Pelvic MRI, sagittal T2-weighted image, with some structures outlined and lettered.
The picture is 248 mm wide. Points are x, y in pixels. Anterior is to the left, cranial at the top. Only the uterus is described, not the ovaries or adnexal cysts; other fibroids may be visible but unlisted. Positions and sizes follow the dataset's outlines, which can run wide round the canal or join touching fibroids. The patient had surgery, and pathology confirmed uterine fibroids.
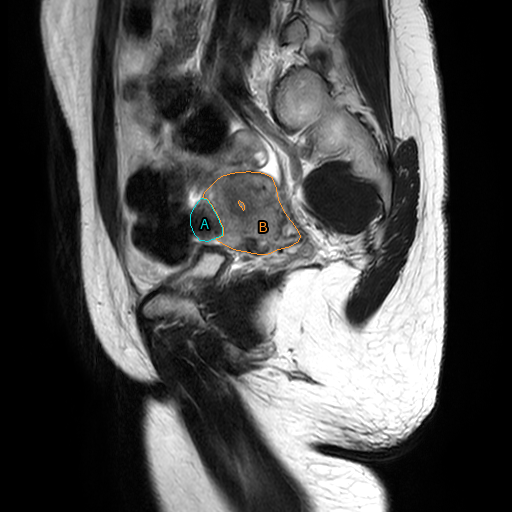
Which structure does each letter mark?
A: fibroid
B: myometrium
This image runs through the myometrium, at the margin of the endometrial canal. There is a 2.2 x 1.6 cm subserosal fibroid off the anterior fundus at (205, 224). It is mostly exophytic. It is T2 hypointense to the myometrium.